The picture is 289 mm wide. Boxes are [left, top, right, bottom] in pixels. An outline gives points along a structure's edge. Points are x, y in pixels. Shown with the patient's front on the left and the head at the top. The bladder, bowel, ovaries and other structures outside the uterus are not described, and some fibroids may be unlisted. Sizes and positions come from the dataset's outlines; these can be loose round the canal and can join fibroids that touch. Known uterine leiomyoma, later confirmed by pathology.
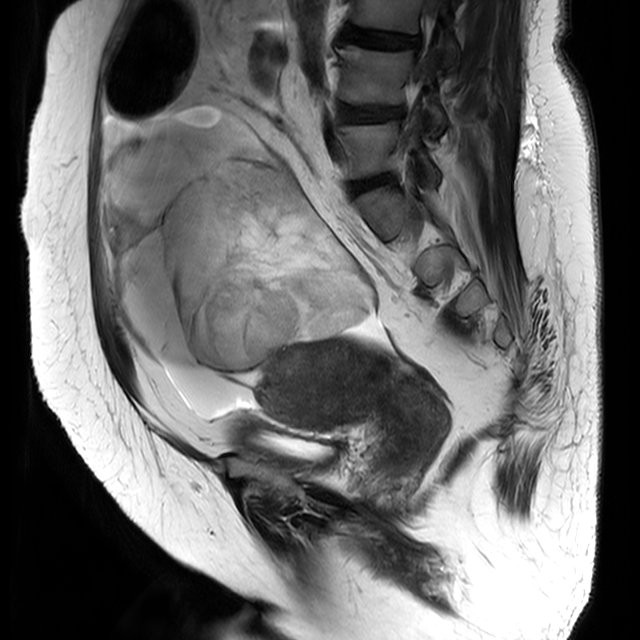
MRI of the uterus, T2-weighted sagittal section, full field of view.
This image runs through the lateral part of the uterus.
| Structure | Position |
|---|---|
| uterus with any fibroids | outline 335,339 354,339 401,358 445,402 452,416 451,432 420,482 388,481 366,461 365,450 384,432 380,425 365,423 330,432 295,429 271,418 258,404 254,393 258,377 278,352 300,342 |